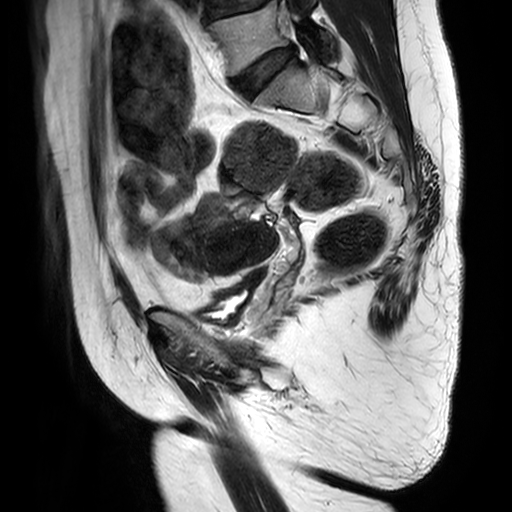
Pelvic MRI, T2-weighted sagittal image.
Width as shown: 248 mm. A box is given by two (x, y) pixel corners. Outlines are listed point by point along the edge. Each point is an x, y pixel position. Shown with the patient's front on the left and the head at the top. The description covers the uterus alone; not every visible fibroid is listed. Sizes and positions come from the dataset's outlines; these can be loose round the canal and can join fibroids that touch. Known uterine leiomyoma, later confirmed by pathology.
Level: through the lateral part of the uterus.
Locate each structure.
Whole uterus: outline (226, 218) (248, 218) (273, 228) (279, 239) (272, 256) (259, 265) (208, 277) (183, 266) (169, 250) (182, 234).